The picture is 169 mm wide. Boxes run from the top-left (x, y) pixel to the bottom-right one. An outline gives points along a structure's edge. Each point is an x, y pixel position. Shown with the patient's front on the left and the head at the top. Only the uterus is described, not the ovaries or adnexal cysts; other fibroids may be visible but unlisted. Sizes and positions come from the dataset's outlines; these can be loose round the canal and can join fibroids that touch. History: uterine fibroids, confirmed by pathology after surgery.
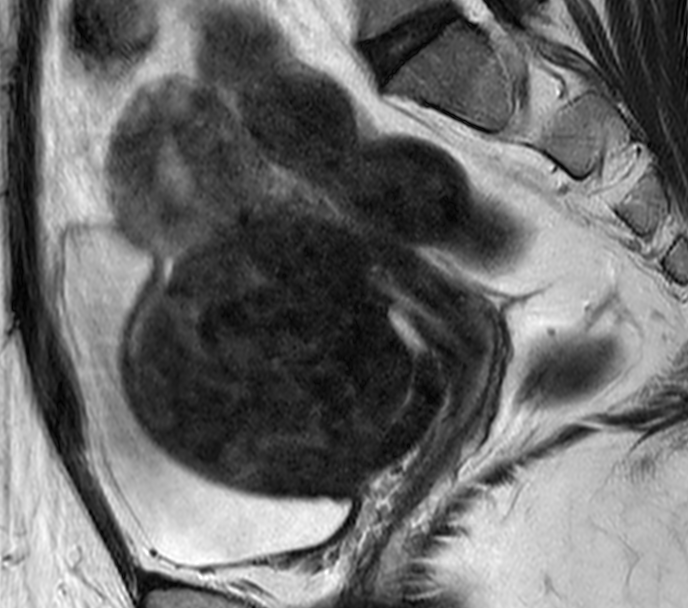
MRI of the pelvis, sagittal T2 slice, magnified view.
Level: through the body of the uterus and its endometrium. A 77 x 61 mm leiomyoma is seen in the anterior body. It is T2 hypointense to the myometrium.